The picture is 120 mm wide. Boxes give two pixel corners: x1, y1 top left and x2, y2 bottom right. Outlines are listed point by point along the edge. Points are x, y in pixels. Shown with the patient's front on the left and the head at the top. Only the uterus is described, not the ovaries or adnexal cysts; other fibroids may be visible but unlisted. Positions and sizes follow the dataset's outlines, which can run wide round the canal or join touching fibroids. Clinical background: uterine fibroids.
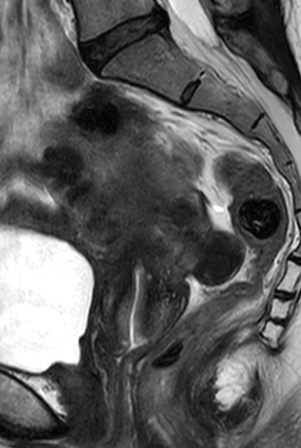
MRI of the pelvis, T2-weighted sagittal image, cropped.
The plane lies through the cervix and its canal but beside the endometrium. At least five fibroids are seen. Fibroid 1: 23 x 20 mm, T2 hypointense to the myometrium. Fibroid 2: 18 x 16 mm, T2 hypointense to the myometrium. Fibroid 3: 16 x 12 mm, intramural, T2 isointense to the myometrium. Fibroid 4: 12 x 11 mm, intramural, T2 hypointense to the myometrium. Fibroid 5: 12 x 7 mm, intramural, T2 hypointense to the myometrium. There are nabothian cysts, up to 2 mm.
[{"name": "uterus", "at": "outline 91,138 152,141 200,190 212,226 243,245 241,262 225,281 204,282 186,273 173,318 149,341 118,355 108,353 99,338 105,276 96,256 41,173 46,147"}, {"name": "endocervical canal", "at": "outline 139,260 144,265 146,274 146,299 142,318 142,338 139,343 133,344 123,341 119,335 117,312 131,288 134,268"}, {"name": "fibroid 1", "at": "outline 214,231 234,235 243,245 243,253 230,277 220,282 204,282 195,275 194,269 201,259 208,237"}, {"name": "fibroid 2", "at": "outline 49,146 68,146 80,155 83,164 79,174 73,180 60,184 51,183 44,178 41,161 44,150"}, {"name": "fibroid 3", "at": "outline 95,217 112,217 119,222 117,235 104,245 95,245 84,239 84,226"}, {"name": "fibroid 4", "at": "outline 181,198 191,201 197,208 196,218 187,225 177,224 170,213 172,207"}, {"name": "fibroid 5", "at": "box x1=67 y1=180 x2=91 y2=203"}, {"name": "nabothian cyst 1", "at": "box x1=123 y1=342 x2=127 y2=344"}, {"name": "nabothian cyst 2", "at": "box x1=136 y1=337 x2=140 y2=340"}]